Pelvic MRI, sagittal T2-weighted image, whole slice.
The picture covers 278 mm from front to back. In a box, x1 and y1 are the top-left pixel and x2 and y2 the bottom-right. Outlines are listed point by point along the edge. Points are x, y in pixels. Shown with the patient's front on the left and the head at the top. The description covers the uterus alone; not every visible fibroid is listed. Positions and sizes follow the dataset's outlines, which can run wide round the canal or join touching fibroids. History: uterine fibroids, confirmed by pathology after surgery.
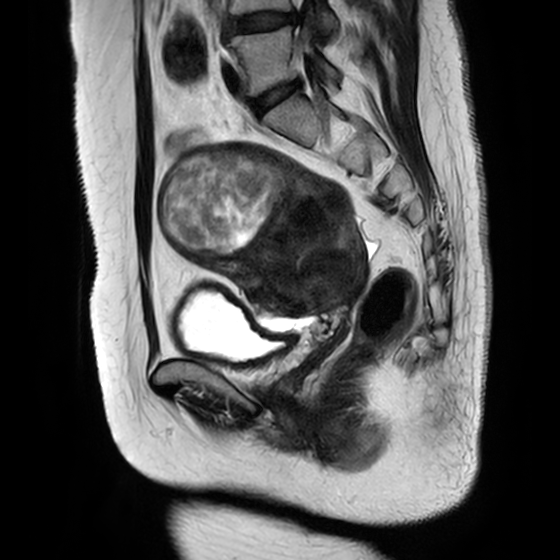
The slice passes through the lateral part of the uterus, away from the endometrium. Four fibroids are recorded on this image. Fibroid 1: 65 x 52 mm, intramural/subserosal, heterogeneous T2 signal. Fibroid 2: 29 x 28 mm, intramural, T2 isointense to the myometrium. Fibroid 3: 18 x 16 mm, T2 hypointense to the myometrium. Fibroid 4: 13 x 11 mm, intramural/subserosal, T2 hypointense to the myometrium. Fibroid 1 lies mostly within the myometrium and has a subserosal part.
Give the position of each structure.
Uterus with any fibroids: outline 231,142 265,147 340,188 365,246 367,281 360,292 315,314 272,315 249,301 240,283 186,259 167,241 157,199 171,167 184,151.
Fibroid 1 occupies outline 223,151 275,168 283,189 255,235 244,244 221,253 192,250 162,228 165,188 184,159.
Fibroid 2 is seen at outline 317,247 340,247 350,254 352,281 341,294 321,296 304,288 300,263 307,250.
Fibroid 3: outline 304,195 307,195 313,200 319,208 322,217 315,224 296,226 290,222 288,211 294,200.
Fibroid 4 lies at outline 332,189 338,191 346,199 346,209 341,213 332,212 326,206 325,195.